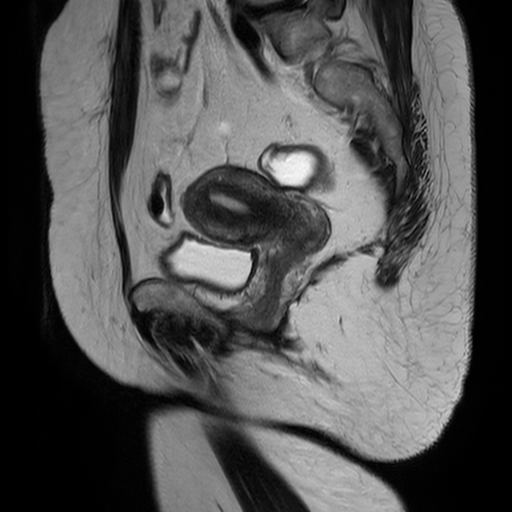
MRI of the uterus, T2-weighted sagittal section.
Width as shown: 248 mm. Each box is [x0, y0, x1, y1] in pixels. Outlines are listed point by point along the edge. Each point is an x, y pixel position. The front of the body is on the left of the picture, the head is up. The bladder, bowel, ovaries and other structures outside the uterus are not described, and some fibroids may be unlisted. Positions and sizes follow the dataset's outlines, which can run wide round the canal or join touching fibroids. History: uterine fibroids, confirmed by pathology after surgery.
The slice passes through the body of the uterus and its endometrium. There is a 14 x 12 mm leiomyoma in the fundus.
The whole uterus lies at outline 223,166 248,169 278,188 309,197 321,214 320,241 308,249 285,251 266,241 221,242 193,229 185,214 187,187.
The endometrium is seen at outline 211,192 226,195 241,202 246,207 246,211 240,212 232,210 213,200 210,197.
The leiomyoma lies at outline 190,191 195,191 205,196 210,204 209,209 196,210 188,214 185,209 185,199 186,195.